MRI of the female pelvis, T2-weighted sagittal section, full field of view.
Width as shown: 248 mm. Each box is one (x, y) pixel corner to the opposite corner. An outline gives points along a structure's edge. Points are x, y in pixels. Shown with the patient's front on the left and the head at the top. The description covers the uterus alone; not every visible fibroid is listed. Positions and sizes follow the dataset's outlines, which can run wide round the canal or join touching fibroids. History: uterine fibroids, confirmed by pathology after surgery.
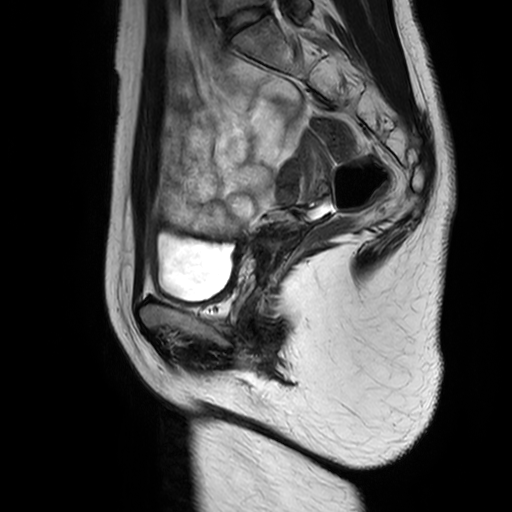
The plane lies through the cervix, with little or none of the uterine body in plane.
The cervix is seen at outline 271,225 290,225 296,230 296,234 283,242 271,242 265,240 261,236 262,230.